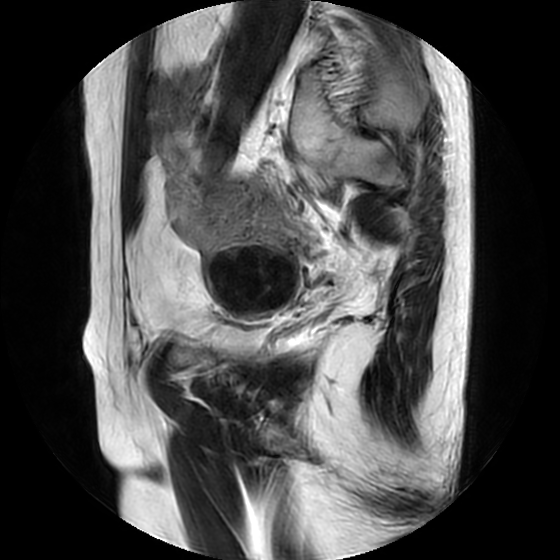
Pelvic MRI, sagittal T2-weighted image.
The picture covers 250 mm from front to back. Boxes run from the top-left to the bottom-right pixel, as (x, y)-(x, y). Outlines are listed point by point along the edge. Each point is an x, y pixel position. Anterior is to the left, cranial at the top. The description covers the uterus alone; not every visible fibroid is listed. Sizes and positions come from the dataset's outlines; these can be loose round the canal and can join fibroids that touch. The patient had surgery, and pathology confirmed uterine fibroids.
Level: through the lateral part of the uterus. There is a 4.0 x 3.2 cm intramural/subserosal leiomyoma. It bulges the serosal contour. It is T2 hypointense to the myometrium.